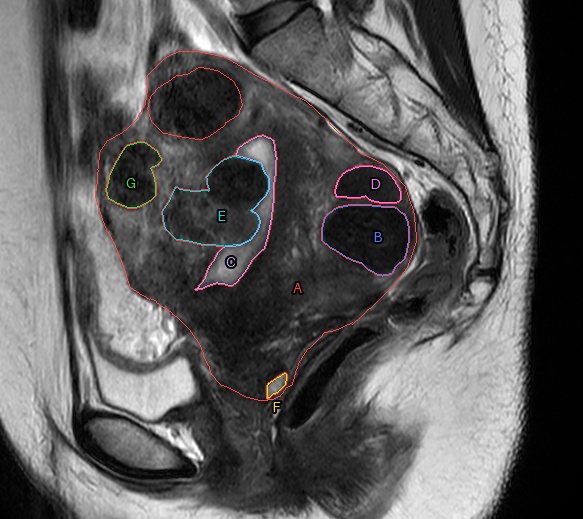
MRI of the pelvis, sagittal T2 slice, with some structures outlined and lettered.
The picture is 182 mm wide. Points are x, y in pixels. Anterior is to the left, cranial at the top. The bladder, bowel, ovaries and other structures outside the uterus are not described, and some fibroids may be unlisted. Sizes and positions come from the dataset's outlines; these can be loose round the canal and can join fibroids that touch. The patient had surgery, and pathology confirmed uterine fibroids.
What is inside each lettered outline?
A: myometrium
B: fibroid 3
C: endometrium
D: fibroid 5
E: fibroid 1
F: nabothian cyst
G: fibroid 4
This image runs through the body of the uterus and its endometrium. This slice shows at least five fibroids. Fibroid 1 at (222, 216): 36 x 27 mm, submucosal. Fibroid 2 at (196, 105): 29 x 22 mm, intramural, in the anterior fundus, T2 hypointense to the myometrium. Fibroid 3 at (378, 237): 28 x 21 mm, intramural, in the posterior uterine body, T2 hypointense to the myometrium. Fibroid 4 at (131, 183): 22 x 18 mm, intramural, in the anterior body, T2 hypointense to the myometrium. Fibroid 5 at (376, 184): 21 x 11 mm, intramural, in the posterior body just below the fundus, T2 hypointense to the myometrium. A 10 mm nabothian cyst is seen.